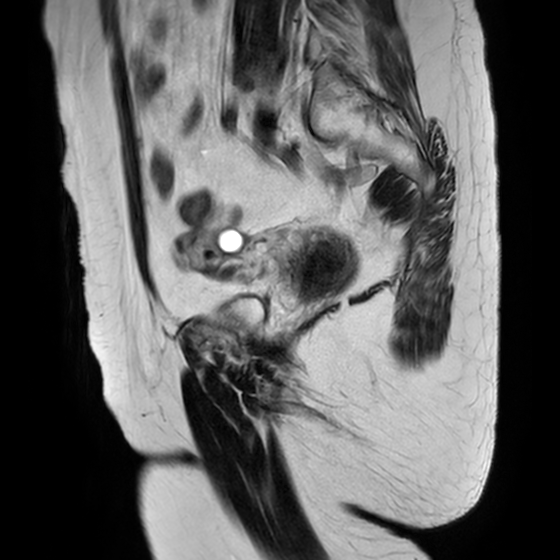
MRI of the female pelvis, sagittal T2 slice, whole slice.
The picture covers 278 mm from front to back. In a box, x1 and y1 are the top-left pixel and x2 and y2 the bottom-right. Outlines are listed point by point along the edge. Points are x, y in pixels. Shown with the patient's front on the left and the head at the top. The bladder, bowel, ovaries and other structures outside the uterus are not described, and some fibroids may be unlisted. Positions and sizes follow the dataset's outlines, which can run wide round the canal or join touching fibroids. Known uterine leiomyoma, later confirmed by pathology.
This image runs through a fibroid, away from the endometrium. A 3.7 x 2.9 cm leiomyoma is seen. It is larger on neighboring slices. It has heterogeneous T2 signal.